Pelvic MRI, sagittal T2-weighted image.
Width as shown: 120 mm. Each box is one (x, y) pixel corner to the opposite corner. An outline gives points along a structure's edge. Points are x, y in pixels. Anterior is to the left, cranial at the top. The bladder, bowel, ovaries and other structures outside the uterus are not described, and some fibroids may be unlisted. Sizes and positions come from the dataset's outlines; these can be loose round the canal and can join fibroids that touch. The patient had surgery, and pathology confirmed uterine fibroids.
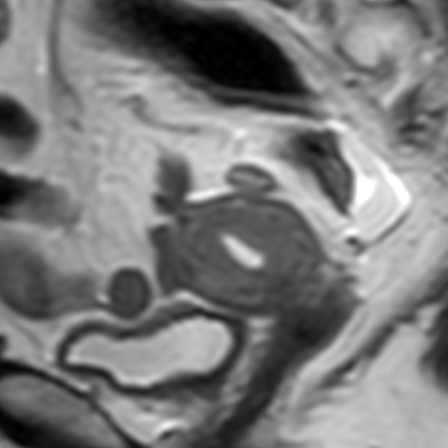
The slice passes through the uterine canal.
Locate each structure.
The uterus lies at outline 218,198 288,201 299,209 319,246 344,266 344,277 322,308 246,308 209,297 176,274 187,209.
Uterine canal: box (222, 234) to (264, 267).